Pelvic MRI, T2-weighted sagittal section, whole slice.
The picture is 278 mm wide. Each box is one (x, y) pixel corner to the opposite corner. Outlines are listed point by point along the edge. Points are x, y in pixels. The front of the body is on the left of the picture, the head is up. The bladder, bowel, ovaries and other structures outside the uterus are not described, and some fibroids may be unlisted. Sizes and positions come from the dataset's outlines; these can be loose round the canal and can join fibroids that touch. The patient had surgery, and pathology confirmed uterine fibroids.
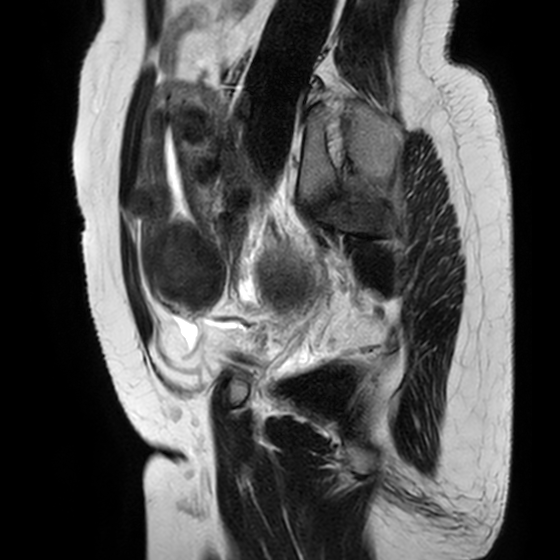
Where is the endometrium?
Outline 170,121 173,147 181,172 182,193 198,229 189,222 168,224 173,198 165,178 163,138.
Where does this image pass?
This image runs through the body of the uterus and its endometrium.
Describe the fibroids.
This slice shows at least seven leiomyomas. Leiomyoma 1 at (187, 270): 4.6 x 3.4 cm, transmural (submucosal/subserosal), T2 hypointense to the myometrium. Leiomyoma 2 at (197, 124): 2.0 x 1.7 cm, in the posterior fundus, T2 hypointense to the myometrium. Leiomyoma 3 at (204, 168): 1.5 x 1.3 cm, intramural, in the posterior body, T2 hypointense to the myometrium. Leiomyoma 4 at (240, 199): 1.4 x 1.2 cm, intramural, in the posterior uterine body, T2 hypointense to the myometrium. Leiomyoma 5 at (138, 201): 1.4 x 1.2 cm, intramural/subserosal, T2 hypointense to the myometrium. Leiomyoma 6 at (159, 118): 1.2 x 1.0 cm, T2 hypointense to the myometrium. Leiomyoma 7 at (224, 216): 1.0 x 0.5 cm, in the posterior body. Leiomyoma 1 spans the myometrium from the endometrium to the serosa.